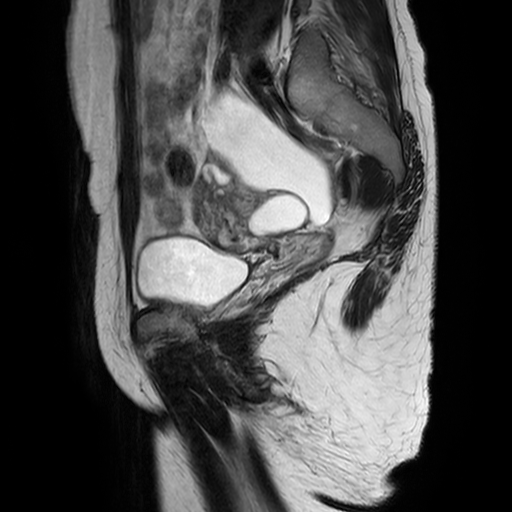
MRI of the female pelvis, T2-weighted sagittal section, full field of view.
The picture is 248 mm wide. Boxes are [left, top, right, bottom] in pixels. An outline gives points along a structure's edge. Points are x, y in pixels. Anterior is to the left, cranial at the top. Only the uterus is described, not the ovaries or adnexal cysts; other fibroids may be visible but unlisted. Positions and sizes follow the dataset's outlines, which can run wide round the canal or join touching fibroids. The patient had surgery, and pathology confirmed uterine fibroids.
This image runs through the lateral part of the uterus, away from the endometrium.
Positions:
- Whole uterus: box [191, 182, 245, 255]